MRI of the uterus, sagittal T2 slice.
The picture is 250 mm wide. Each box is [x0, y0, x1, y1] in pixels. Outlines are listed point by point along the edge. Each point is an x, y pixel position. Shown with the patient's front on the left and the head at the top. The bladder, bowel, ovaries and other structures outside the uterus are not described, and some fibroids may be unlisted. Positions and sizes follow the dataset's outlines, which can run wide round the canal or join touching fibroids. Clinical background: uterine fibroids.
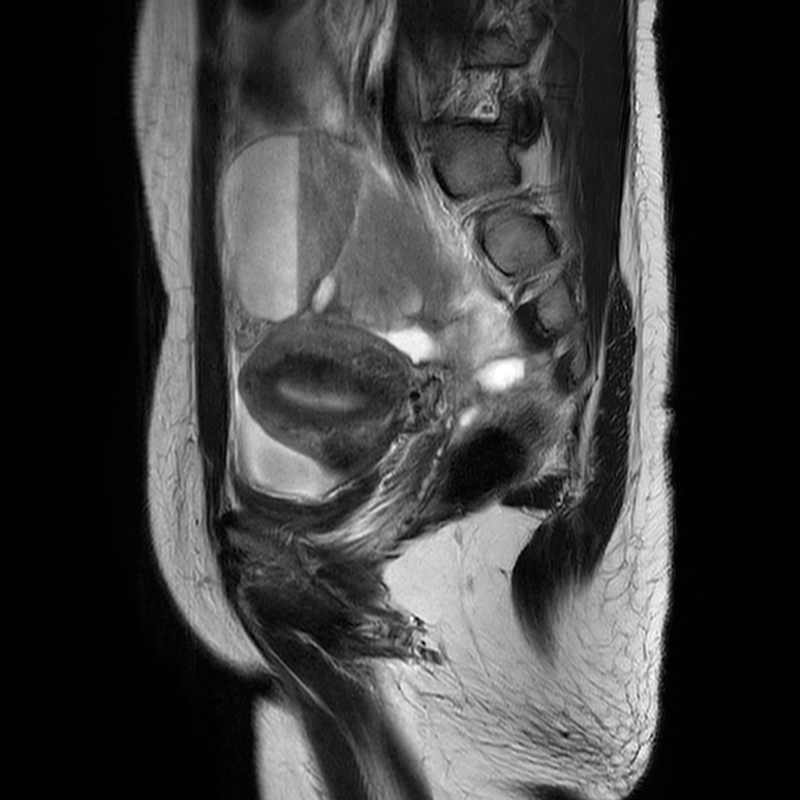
The slice passes through the body of the uterus and its endometrium. An 18 x 15 mm fibroid is seen in the anterior body just above the isthmus. This slice cuts it off-center. It is hypointense to the myometrium on T2.
Uterus with any fibroids: outline 303,312 353,326 418,367 452,375 446,408 428,426 399,432 372,467 347,483 272,437 240,399 237,383 249,354 282,321.
The endometrial canal occupies outline 279,377 288,381 311,382 326,390 362,393 372,398 363,408 320,411 299,406 277,393 275,384.
Fibroid: outline 336,432 348,432 358,440 364,437 374,447 373,457 350,473 330,474 320,459 320,439.